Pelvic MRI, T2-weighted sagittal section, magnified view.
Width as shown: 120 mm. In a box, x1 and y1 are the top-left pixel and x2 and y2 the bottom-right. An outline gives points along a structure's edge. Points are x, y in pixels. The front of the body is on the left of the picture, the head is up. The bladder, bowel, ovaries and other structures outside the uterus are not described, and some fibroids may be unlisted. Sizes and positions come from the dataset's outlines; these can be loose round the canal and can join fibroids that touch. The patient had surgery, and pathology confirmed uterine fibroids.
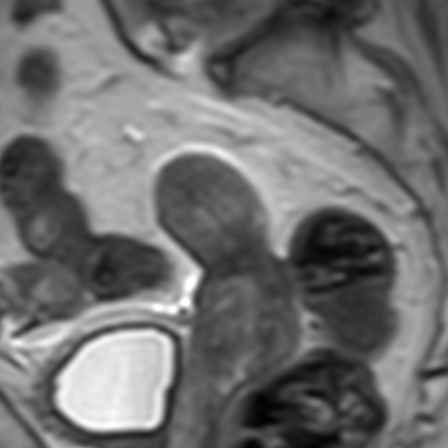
This image runs through the endocervical canal and the edge of the endometrial canal.
The uterus with any fibroids is seen at outline 178,156 229,161 266,204 266,246 285,283 291,347 260,373 204,375 192,367 204,271 153,204 159,173.
The endocervical canal is seen at outline 252,285 257,294 252,333 263,347 243,367 243,375 237,375 237,364 249,350 249,339 243,330 246,328 246,302.
The endometrium is seen at outline 198,212 204,212 212,218 212,221 223,232 223,235 229,240 232,240 232,249 229,249 226,243 226,237 204,215.